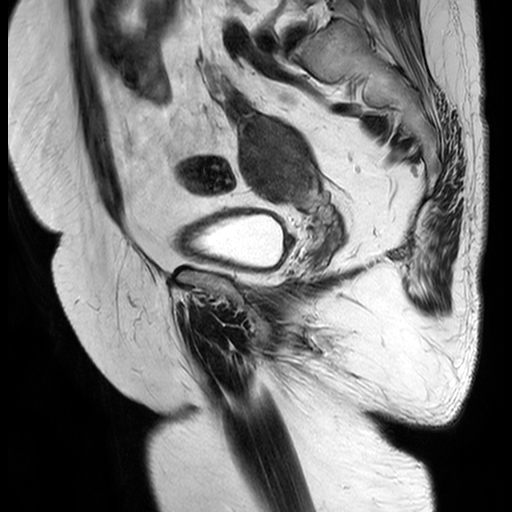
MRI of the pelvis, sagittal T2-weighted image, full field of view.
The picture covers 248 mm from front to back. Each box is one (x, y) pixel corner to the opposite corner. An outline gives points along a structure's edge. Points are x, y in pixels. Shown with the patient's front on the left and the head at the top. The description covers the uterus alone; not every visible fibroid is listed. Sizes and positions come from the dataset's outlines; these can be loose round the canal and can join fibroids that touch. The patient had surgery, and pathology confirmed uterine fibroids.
Findings: Level: through the lateral part of the uterus. A leiomyoma measures 26 x 18 mm. This slice cuts it off-center.
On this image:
- Uterus with any fibroids: outline 258,116 290,126 306,143 320,178 321,194 315,204 300,208 271,202 247,186 238,161 238,134 245,120
- Leiomyoma: outline 261,156 273,160 283,170 287,189 281,197 271,198 259,193 247,182 241,172 241,165 245,161
Impression: Uterine leiomyoma, 26 x 18 mm in this plane.